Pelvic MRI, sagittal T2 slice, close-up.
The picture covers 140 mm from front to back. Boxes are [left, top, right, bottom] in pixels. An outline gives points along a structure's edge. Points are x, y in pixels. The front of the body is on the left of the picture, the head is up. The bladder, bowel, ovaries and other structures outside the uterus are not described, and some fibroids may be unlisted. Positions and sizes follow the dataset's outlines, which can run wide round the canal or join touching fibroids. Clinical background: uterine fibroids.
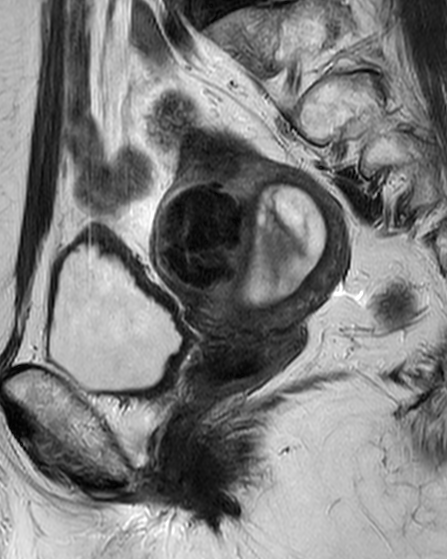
The plane lies through the endometrial canal. Two fibroids are recorded on this image. Fibroid 1: 33 x 27 mm, low in the anterior body, near the isthmus, T2 hypointense to the myometrium. Fibroid 2: 29 x 17 mm, at the anterior fundus. The endometrium is about 11 mm thick on this image.
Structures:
- Whole uterus: outline 191,130 240,136 260,155 314,178 341,206 348,265 299,321 254,339 208,337 191,326 155,272 149,260 154,219
- Endometrial canal: outline 271,184 294,186 310,197 324,221 323,247 315,266 292,293 270,306 245,310 241,289 255,249 259,198 263,187
- Fibroid 1: outline 201,184 218,184 240,207 239,243 221,250 234,271 217,285 181,281 168,274 158,257 157,221 164,208 186,188
- Fibroid 2: outline 191,130 222,131 240,136 263,159 240,162 232,176 177,180 175,177 179,169 183,136